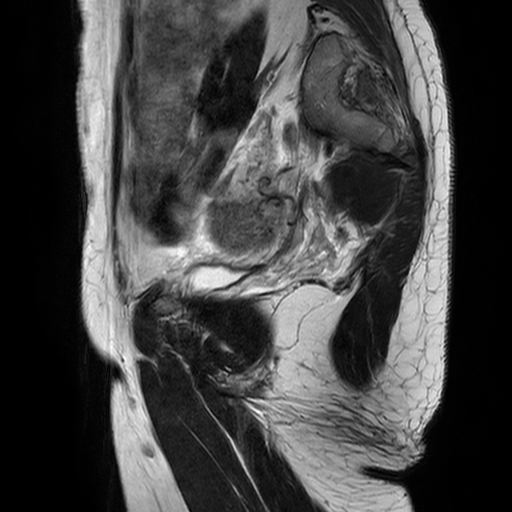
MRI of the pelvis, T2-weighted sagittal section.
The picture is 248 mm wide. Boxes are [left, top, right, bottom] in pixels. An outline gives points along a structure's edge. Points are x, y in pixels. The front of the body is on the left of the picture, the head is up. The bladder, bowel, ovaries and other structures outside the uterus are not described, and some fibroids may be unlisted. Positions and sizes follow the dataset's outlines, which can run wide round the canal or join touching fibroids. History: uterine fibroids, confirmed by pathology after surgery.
Level: through the lateral part of the uterus, away from the endometrium.
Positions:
- Uterus: outline 231,201 257,203 263,218 276,225 274,240 268,248 252,256 234,255 225,253 210,239 207,231 208,204